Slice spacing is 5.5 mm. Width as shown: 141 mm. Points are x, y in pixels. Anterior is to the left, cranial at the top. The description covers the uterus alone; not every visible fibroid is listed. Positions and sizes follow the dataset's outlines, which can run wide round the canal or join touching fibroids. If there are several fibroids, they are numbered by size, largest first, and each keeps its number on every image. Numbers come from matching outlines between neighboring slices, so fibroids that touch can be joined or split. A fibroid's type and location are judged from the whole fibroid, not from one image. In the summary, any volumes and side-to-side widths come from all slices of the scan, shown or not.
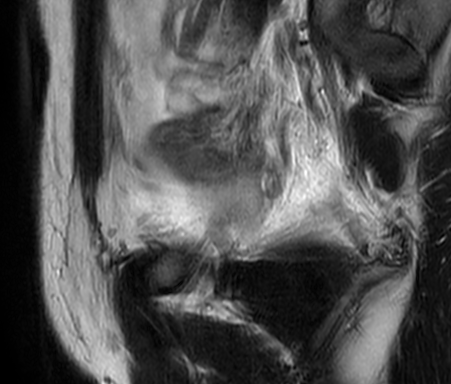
Pelvic MRI: 12 sagittal T2 slices, from the patient's right to left.
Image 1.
The plane lies through the right lateral part of the uterus.
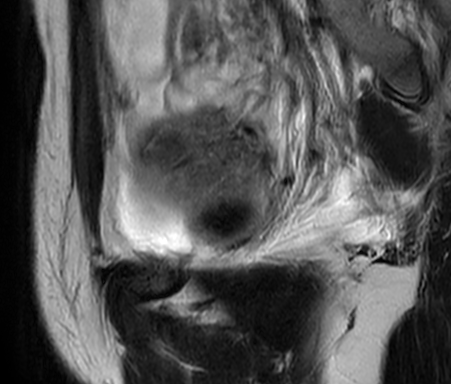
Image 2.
This image runs through the right lateral part of the uterus, away from the endometrium. An intramural fibroid low in the anterior body, near the isthmus at (220, 220) measures 2.2 x 1.4 cm. On T2 it is hypointense relative to the myometrium.
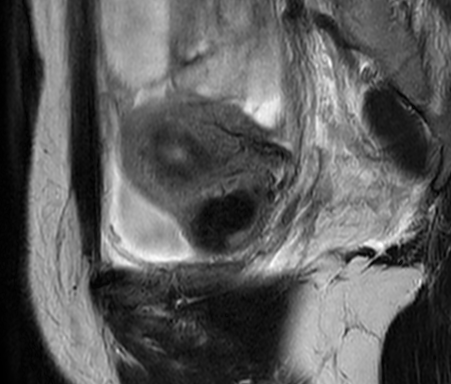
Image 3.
This image runs through the body of the uterus and its endometrium. There is a 2.6 x 1.9 cm intramural fibroid low in the anterior body, near the isthmus at (209, 222). It is T2 hypointense to the myometrium.
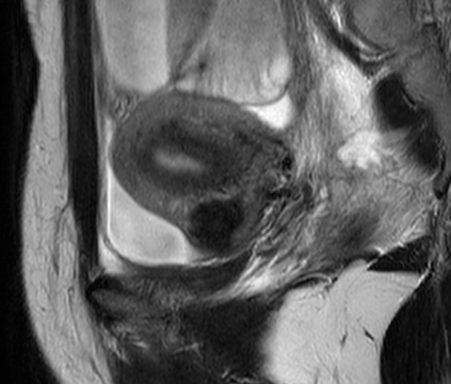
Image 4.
Level: through the endometrial canal. An intramural fibroid low in the anterior body, near the isthmus at (209, 225) measures 2.6 x 1.8 cm. It is hypointense to the myometrium on T2.
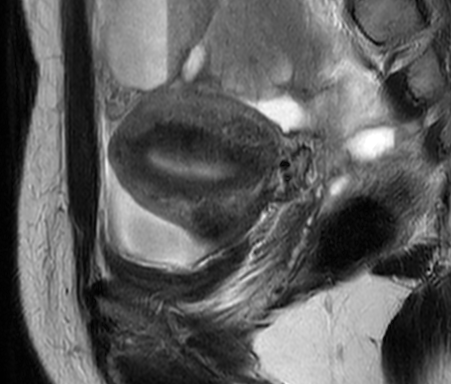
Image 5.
Level: through the endometrial canal. An intramural fibroid low in the anterior body, near the isthmus at (211, 222) measures 1.8 x 1.5 cm. It is hypointense to the myometrium on T2.
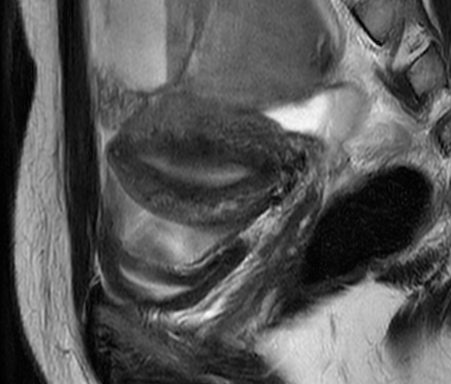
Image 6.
The slice passes through the body of the uterus and its endometrium.
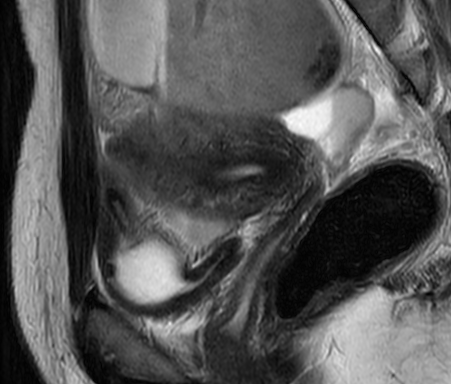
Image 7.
This image runs through the endocervical canal, with the endometrium out of plane.
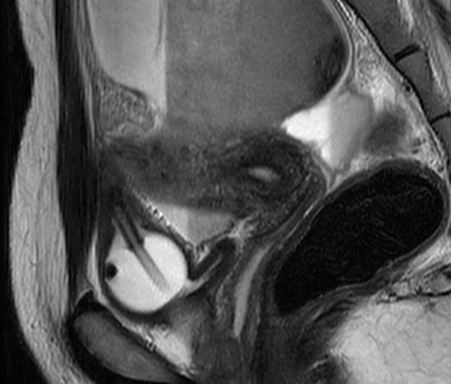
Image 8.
The plane lies through the endocervical canal, with the endometrium out of plane.
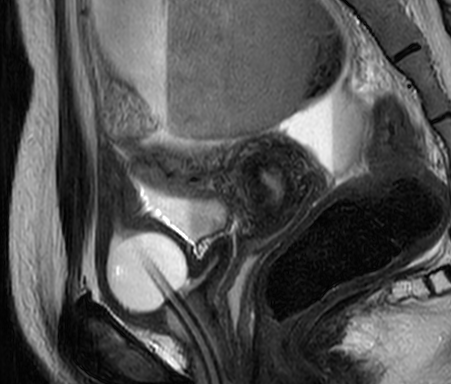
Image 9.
The slice passes through the endocervical canal, with the endometrium out of plane.
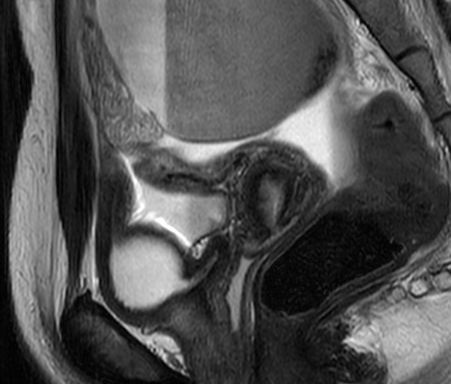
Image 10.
This image runs through the cervix and its canal but beside the endometrium.
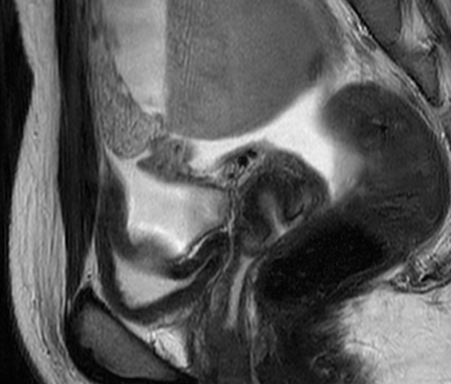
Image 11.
This image runs through the cervix.
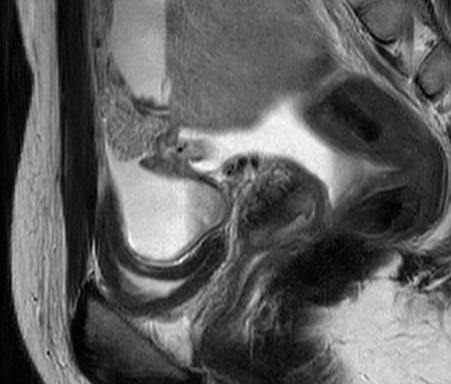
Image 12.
The slice passes through the cervix, with little or none of the uterine body in plane.
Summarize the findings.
Anteverted uterus. One fibroid is recorded. The fibroid (image 3): 2.6 x 1.9 x 2.2 cm, intramural, in the anterior body just above the isthmus, T2 hypointense to the myometrium.